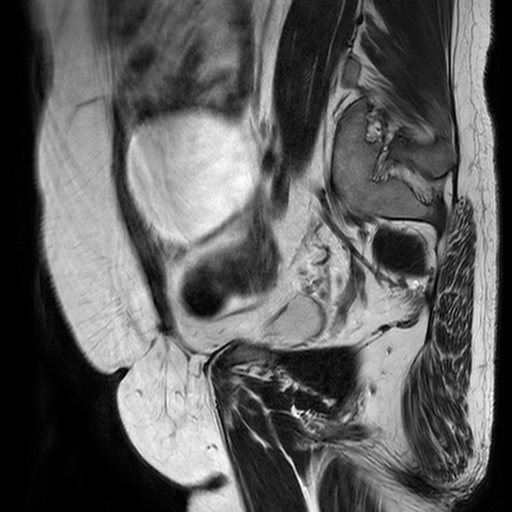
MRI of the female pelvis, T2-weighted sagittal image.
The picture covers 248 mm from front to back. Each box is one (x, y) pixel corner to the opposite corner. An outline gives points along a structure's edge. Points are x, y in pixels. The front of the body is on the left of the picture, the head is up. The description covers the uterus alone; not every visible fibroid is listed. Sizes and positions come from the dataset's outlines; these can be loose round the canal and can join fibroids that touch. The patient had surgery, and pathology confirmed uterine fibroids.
Level: through the lateral part of the uterus. A 2.5 x 2.0 cm leiomyoma is seen at (203, 300). It is larger on neighboring slices. It is hypointense to the myometrium on T2.